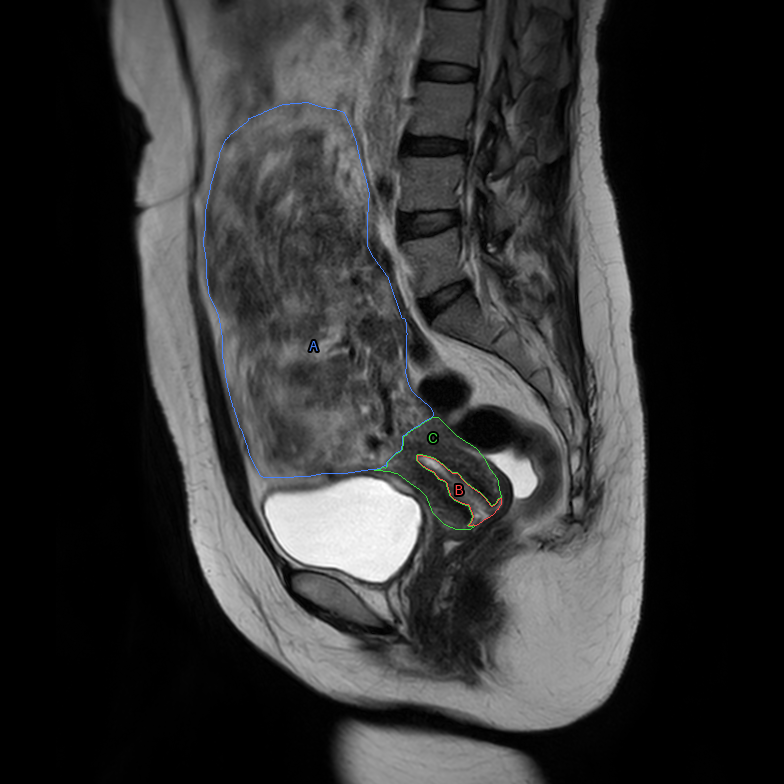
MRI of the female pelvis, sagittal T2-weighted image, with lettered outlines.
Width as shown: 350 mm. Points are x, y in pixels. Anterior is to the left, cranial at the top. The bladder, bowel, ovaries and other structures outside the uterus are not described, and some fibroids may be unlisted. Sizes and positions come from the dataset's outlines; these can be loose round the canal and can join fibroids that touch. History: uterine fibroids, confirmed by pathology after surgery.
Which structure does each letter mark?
A: leiomyoma
B: endometrial and endocervical canal
C: myometrium and cervical stroma
This image runs along the endocervical canal and up the endometrial canal. A subserosal leiomyoma off the fundus measures 169 x 111 mm. It is heterogeneous on T2, with areas of lower and higher signal.